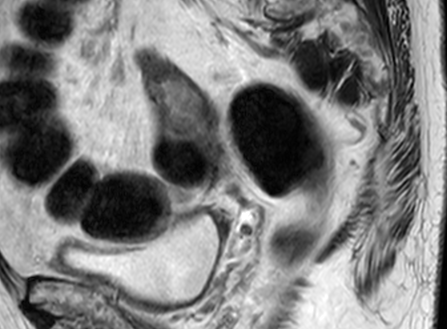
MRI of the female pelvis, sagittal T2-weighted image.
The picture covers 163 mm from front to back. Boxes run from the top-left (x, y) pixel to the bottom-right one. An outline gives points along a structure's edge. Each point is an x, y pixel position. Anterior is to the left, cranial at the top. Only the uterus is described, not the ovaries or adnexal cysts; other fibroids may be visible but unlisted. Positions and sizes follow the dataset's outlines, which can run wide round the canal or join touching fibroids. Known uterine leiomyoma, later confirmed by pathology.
Level: through the lateral part of the uterus, away from the endometrium. There is a 2.3 x 1.7 cm fibroid at (182, 163). It is T2 hypointense to the myometrium.